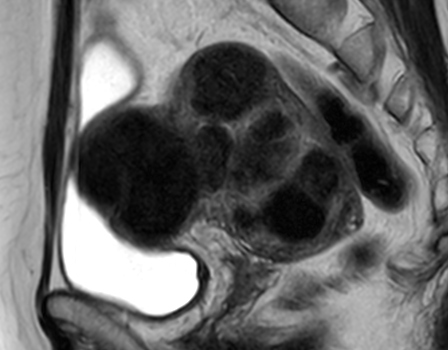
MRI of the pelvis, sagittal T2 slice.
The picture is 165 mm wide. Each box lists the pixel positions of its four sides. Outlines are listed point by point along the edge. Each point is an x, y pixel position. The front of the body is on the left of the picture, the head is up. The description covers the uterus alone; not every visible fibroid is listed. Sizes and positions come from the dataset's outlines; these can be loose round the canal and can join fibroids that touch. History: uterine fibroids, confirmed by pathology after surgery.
The plane lies through the lateral part of the uterus, away from the endometrium. Five leiomyomas are recorded on this image. Leiomyoma 1: 6.0 x 5.2 cm, T2 hypointense to the myometrium. Leiomyoma 2: 3.2 x 3.0 cm, intramural/subserosal, T2 hypointense to the myometrium. Leiomyoma 3: 3.8 x 2.5 cm, intramural, T2 hypointense to the myometrium. Leiomyoma 4: 3.5 x 1.9 cm, intramural, T2 hypointense to the myometrium. Leiomyoma 5: 9 x 7 mm.
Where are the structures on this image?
The whole uterus is seen at box left=75, top=40, right=364, bottom=260.
Leiomyoma 1 lies at box left=75, top=110, right=231, bottom=246.
Leiomyoma 2 lies at box left=191, top=40, right=266, bottom=121.
Leiomyoma 3: box left=258, top=152, right=341, bottom=243.
Leiomyoma 4 is seen at box left=231, top=113, right=300, bottom=192.
Leiomyoma 5: box left=234, top=208, right=253, bottom=230.